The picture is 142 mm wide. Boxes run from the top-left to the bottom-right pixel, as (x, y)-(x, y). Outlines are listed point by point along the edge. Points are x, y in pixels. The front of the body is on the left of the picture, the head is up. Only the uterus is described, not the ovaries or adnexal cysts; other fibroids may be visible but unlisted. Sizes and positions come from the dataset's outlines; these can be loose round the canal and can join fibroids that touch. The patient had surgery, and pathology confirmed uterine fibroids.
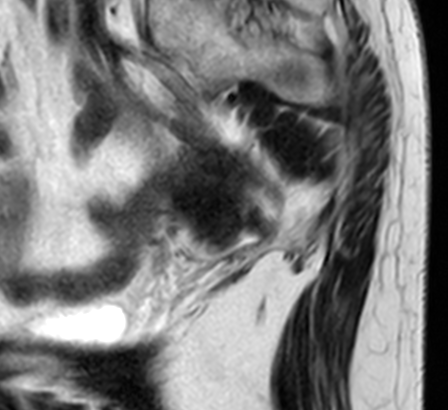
MRI of the pelvis, T2-weighted sagittal section.
The slice passes through a fibroid, away from the endometrium. A 3.0 x 2.5 cm fibroid is seen. It is T2 hypointense to the myometrium.